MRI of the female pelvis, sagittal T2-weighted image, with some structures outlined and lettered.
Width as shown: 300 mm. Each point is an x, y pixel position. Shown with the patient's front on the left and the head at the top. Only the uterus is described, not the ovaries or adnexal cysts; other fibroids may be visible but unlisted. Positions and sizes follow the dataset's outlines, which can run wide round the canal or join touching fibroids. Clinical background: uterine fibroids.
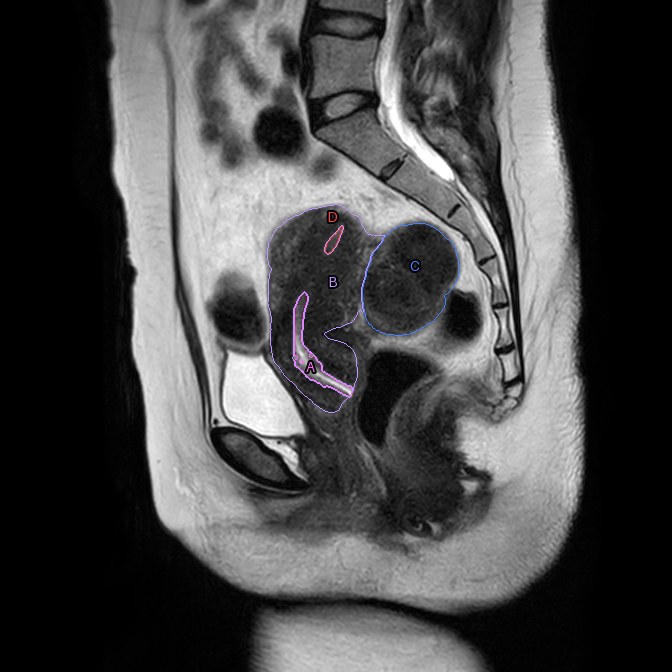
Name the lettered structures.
A: endometrial and endocervical canal
B: myometrium and cervical stroma
C: fibroid
D: endometrial canal
The slice passes along the endocervical canal and up the endometrial canal. A 53 x 40 mm fibroid is seen in the posterior body. There is a nabothian cyst of 2 mm.